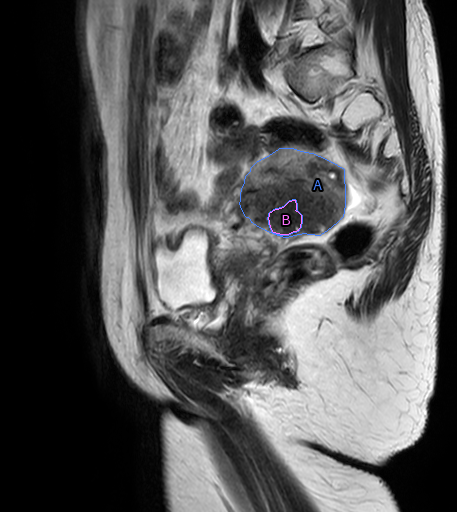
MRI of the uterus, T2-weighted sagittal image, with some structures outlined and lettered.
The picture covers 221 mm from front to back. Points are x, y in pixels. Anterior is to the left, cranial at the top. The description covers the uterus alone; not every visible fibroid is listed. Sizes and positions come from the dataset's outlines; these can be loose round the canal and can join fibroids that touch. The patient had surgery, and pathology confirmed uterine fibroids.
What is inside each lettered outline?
A: myometrium
B: myoma
The plane lies through the lateral part of the uterus, away from the endometrium. There is a 19 x 17 mm intramural myoma at (286, 220). It is T2 hypointense to the myometrium.